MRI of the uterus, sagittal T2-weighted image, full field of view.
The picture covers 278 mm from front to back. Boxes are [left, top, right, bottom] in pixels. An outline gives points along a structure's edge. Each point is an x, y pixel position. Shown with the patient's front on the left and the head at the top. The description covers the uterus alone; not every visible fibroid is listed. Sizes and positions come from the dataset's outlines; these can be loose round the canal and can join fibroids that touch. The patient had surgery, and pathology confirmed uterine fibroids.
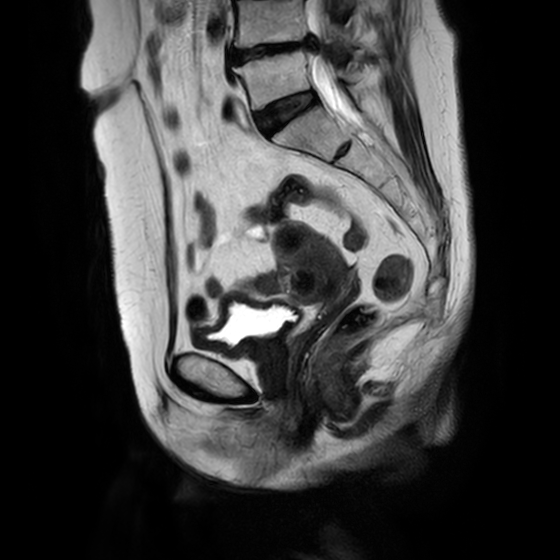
Level: through the myometrium, at the margin of the endometrial canal. This slice shows at least three myomas. Myoma 1: 17 x 14 mm, intramural/subserosal. Myoma 2: 14 x 13 mm. Myoma 3: 11 x 9 mm. All are T2 hypointense to the myometrium. Myoma 1 bulges the serosal contour. A 3 mm nabothian cyst is seen.
Uterus: box [271, 220, 346, 305].
Endometrium: outline 314,262 318,264 323,270 323,273 325,275 325,277 327,280 326,282 324,281 324,278 322,275 322,272 321,271 320,267.
Myoma 1: box [277, 225, 309, 252].
Myoma 2 occupies box [290, 269, 314, 294].
Myoma 3 lies at box [319, 282, 340, 298].
The nabothian cyst lies at box [317, 315, 320, 318].